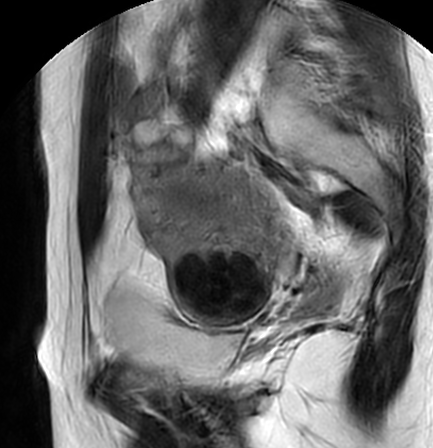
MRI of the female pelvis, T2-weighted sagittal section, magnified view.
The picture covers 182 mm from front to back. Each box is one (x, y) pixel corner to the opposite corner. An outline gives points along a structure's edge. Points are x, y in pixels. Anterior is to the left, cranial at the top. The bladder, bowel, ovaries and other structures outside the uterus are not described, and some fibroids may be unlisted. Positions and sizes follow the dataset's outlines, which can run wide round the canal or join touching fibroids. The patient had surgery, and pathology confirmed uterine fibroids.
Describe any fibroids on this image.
There is a 41 x 32 mm intramural/subserosal leiomyoma. It lies mostly within the myometrium and has a subserosal part. It is hypointense to the myometrium on T2.
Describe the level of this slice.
The plane lies through the lateral part of the uterus.
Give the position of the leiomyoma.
Box (175, 252) to (267, 321).